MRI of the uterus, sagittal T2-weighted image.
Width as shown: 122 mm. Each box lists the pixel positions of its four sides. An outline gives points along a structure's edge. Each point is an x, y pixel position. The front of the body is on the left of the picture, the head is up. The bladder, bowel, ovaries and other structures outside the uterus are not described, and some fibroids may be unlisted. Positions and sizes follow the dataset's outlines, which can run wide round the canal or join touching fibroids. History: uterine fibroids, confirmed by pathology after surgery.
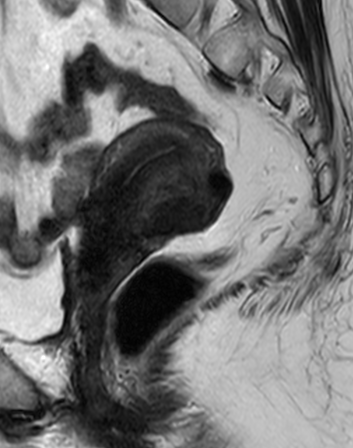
The plane lies through the body of the uterus and its endometrium. Two myomas are recorded on this image. Myoma 1: 23 x 15 mm, in the posterior body just above the isthmus. Myoma 2: 10 x 10 mm, intramural/subserosal, at the posterior fundus. Both are T2 hypointense to the myometrium. This slice cuts myoma 1 off-center.
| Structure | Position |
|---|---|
| whole uterus | box left=77, top=119, right=233, bottom=311 |
| endometrial canal | outline (174, 144) (175, 144) (175, 147) (165, 154) (158, 155) (137, 168) (132, 176) (132, 182) (130, 183) (125, 183) (123, 182) (125, 176) (139, 161) |
| myoma 1 | box left=143, top=197, right=206, bottom=237 |
| myoma 2 | box left=207, top=172, right=233, bottom=199 |